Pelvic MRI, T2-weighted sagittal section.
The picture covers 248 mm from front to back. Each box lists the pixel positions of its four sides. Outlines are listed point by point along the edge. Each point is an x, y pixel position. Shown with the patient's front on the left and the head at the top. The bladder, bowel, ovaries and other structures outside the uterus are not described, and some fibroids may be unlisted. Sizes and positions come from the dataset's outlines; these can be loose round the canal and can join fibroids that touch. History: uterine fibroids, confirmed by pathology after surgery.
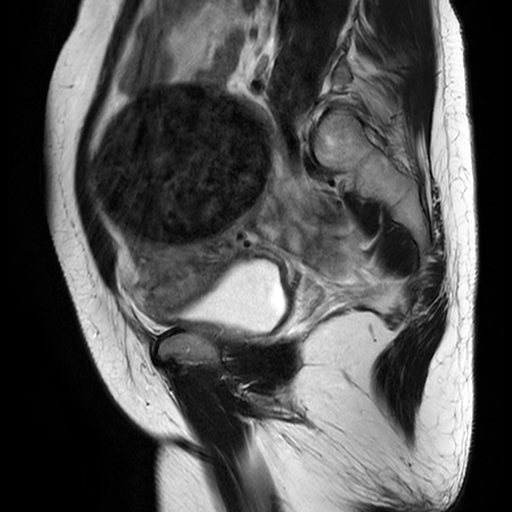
The slice passes through the lateral part of the uterus, away from the endometrium. There is an 89 x 76 mm leiomyoma. It is T2 hypointense to the myometrium.
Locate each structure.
The uterus with any fibroids is seen at box left=94, top=83, right=275, bottom=301.
Leiomyoma: box left=94, top=83, right=273, bottom=245.